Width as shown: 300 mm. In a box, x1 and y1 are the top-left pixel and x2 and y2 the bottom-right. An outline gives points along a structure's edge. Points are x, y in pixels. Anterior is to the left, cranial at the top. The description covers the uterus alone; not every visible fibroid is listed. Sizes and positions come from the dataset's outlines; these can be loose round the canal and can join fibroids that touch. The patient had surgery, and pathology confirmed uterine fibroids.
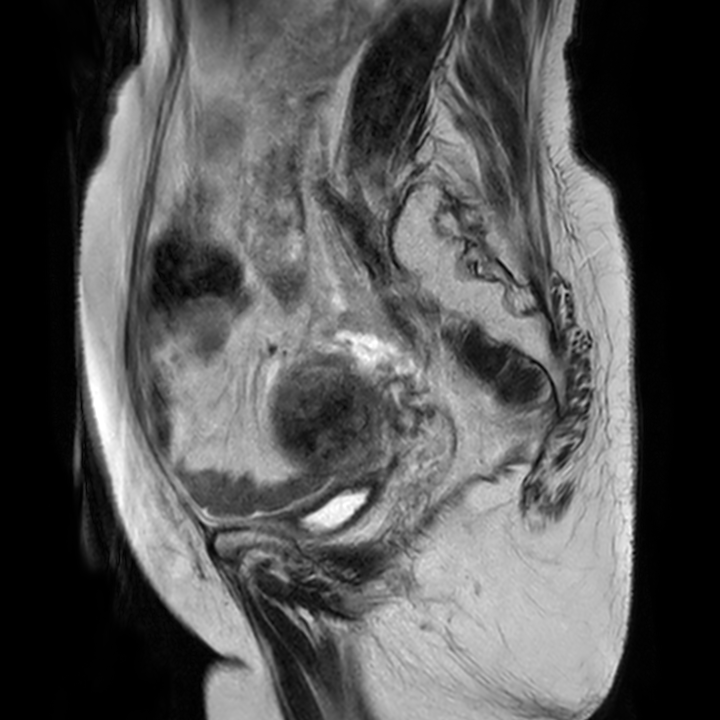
MRI of the pelvis, T2-weighted sagittal image, whole slice.
The plane lies through the lateral part of the uterus, away from the endometrium. A 3.6 x 2.4 cm fibroid is seen. On T2 it is hypointense relative to the myometrium.
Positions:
- Uterus with any fibroids: box x1=273 y1=368 x2=386 y2=483
- Fibroid: box x1=283 y1=394 x2=366 y2=455